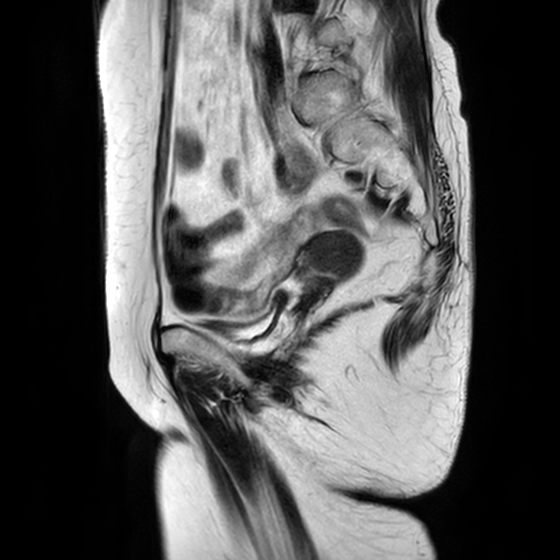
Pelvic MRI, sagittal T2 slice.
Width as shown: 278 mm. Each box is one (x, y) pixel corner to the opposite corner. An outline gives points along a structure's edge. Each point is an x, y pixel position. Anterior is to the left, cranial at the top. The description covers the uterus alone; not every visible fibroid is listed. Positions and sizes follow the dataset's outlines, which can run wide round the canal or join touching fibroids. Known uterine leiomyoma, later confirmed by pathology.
The slice passes through the edge of the endometrial canal.
The uterus is seen at box (293, 230) to (361, 293).
The endometrial canal lies at box (333, 253) to (338, 255).